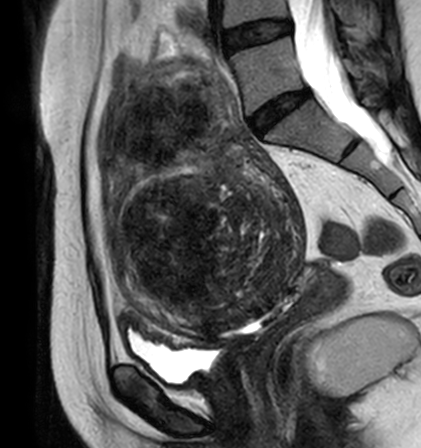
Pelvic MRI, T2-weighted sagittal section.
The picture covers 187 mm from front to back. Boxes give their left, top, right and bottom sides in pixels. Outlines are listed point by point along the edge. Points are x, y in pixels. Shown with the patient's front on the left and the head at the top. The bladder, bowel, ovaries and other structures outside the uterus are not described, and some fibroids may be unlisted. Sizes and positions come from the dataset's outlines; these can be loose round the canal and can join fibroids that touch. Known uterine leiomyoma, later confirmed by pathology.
The plane lies through the lateral part of the uterus. Two myomas are recorded on this image. Myoma 1 at (196, 239): 71 x 63 mm, heterogeneous T2 signal. Myoma 2 at (153, 130): 46 x 34 mm, T2 hypointense to the myometrium.